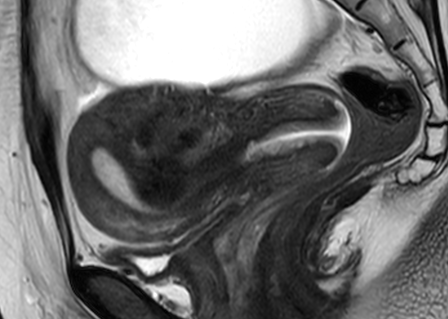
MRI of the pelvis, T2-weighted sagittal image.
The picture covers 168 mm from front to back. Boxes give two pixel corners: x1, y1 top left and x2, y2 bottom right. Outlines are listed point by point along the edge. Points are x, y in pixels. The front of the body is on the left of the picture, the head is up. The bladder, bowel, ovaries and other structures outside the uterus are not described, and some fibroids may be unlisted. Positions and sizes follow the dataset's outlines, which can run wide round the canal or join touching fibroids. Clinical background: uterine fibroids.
Level: along the endocervical canal and up the endometrial canal. The uterus is anteverted. The uterus is 106 x 59 mm on this image, fibroids included. Two fibroids are recorded on this image. Fibroid 1: 26 x 23 mm, in the posterior uterine body. Fibroid 2: 24 x 20 mm, submucosal, T2 hypointense to the myometrium. Fibroid 1 is larger on neighboring slices.
Uterus with any fibroids: outline 151,84 186,84 228,99 318,94 341,115 342,145 312,173 231,195 170,239 124,241 81,212 69,179 69,137 80,116 112,93.
Endocervical canal: outline 288,120 341,121 343,124 341,149 330,141 319,139 301,145 287,154 265,152 257,160 243,161 249,141 259,139 278,124.
The endometrium occupies outline 96,149 103,149 118,163 134,196 143,204 158,210 165,210 177,205 182,199 181,201 176,207 159,213 136,209 129,205 114,194 97,176 92,160 92,155.
Fibroid 1 lies at outline 170,96 181,96 187,101 190,115 182,125 199,128 200,142 183,152 177,152 170,146 170,138 178,130 176,129 163,141 149,147 139,147 134,139 137,121 155,103.
Fibroid 2: outline 143,158 165,158 186,169 186,194 177,204 158,209 136,196 128,179 129,168.